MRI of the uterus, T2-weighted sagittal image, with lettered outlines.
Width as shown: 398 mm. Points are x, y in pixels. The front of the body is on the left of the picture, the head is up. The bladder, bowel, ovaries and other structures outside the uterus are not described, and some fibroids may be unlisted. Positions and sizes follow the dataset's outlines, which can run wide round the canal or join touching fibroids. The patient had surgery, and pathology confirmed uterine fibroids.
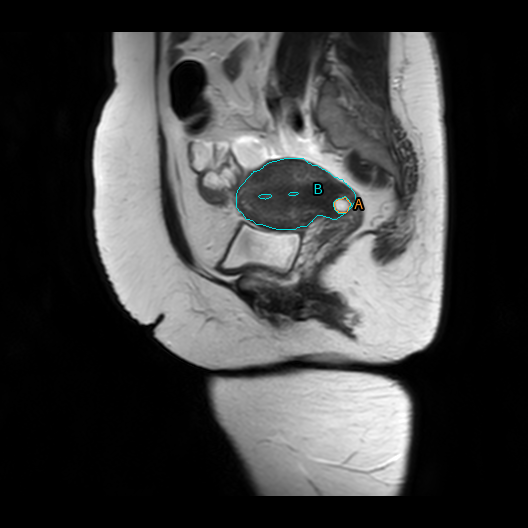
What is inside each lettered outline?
A: nabothian cyst
B: myometrium
Level: through the myometrium, at the margin of the endometrial canal. There is a nabothian cyst of 13 mm.